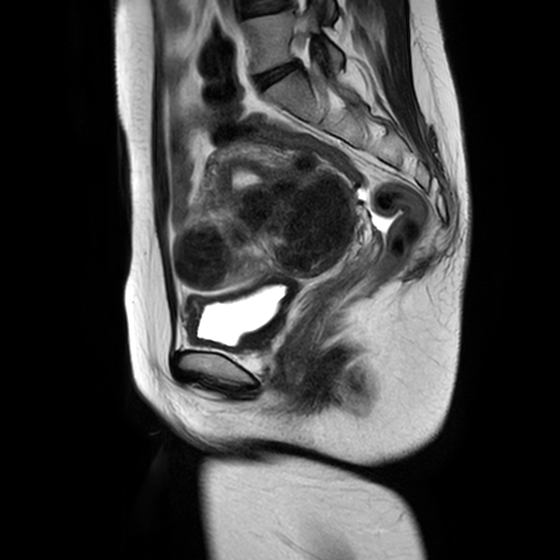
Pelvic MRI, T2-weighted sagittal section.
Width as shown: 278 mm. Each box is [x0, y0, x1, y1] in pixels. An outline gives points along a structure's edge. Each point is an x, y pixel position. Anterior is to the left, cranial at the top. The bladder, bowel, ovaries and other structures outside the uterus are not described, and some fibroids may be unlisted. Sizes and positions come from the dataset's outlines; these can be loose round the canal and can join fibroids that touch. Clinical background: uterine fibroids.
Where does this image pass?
Level: through the endometrial canal.
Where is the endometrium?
Box [232, 170, 259, 188].
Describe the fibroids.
This slice shows at least five fibroids. Fibroid 1 at (312, 227): 52 x 39 mm, intramural/subserosal. Fibroid 2 at (202, 258): 35 x 32 mm, at the anterior fundus. Fibroid 3 at (258, 207): 21 x 17 mm, in the anterior body. Fibroid 4 at (285, 187): 15 x 10 mm, intramural, in the posterior body. Fibroid 5 at (304, 162): 13 x 11 mm, intramural/subserosal, in the posterior uterine body. All are T2 hypointense to the myometrium. Fibroid 1 lies mostly within the myometrium and has a subserosal part.